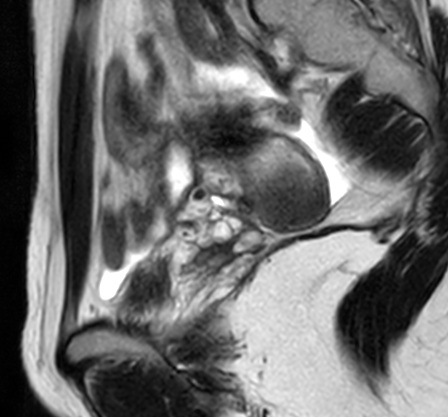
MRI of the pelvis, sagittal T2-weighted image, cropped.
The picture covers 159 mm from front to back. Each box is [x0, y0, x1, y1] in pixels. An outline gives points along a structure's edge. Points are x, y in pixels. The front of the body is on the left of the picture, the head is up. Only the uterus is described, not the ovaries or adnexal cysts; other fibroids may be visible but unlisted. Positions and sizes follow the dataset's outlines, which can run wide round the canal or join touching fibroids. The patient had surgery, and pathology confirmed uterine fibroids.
The plane lies through a fibroid, away from the endometrium. A fibroid measures 31 x 24 mm. It is larger on neighboring slices. On T2 it is hypointense relative to the myometrium.
The fibroid lies at box [183, 102, 269, 163].